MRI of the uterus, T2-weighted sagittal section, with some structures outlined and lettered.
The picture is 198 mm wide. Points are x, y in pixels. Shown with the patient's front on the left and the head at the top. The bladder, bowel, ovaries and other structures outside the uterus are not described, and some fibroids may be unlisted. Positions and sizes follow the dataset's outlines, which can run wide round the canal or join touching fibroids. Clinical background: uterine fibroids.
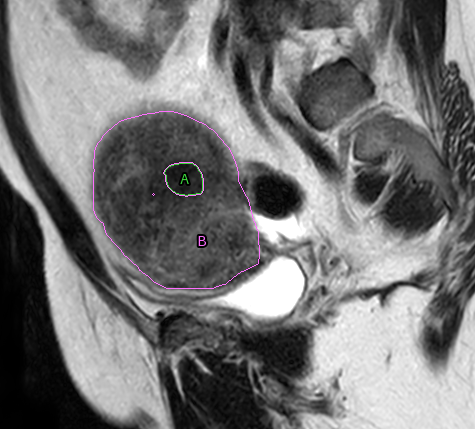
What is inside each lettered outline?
A: leiomyoma
B: myometrium
The slice passes through the lateral part of the uterus. A leiomyoma at (185, 179) measures 18 x 15 mm. It is T2 hypointense to the myometrium.